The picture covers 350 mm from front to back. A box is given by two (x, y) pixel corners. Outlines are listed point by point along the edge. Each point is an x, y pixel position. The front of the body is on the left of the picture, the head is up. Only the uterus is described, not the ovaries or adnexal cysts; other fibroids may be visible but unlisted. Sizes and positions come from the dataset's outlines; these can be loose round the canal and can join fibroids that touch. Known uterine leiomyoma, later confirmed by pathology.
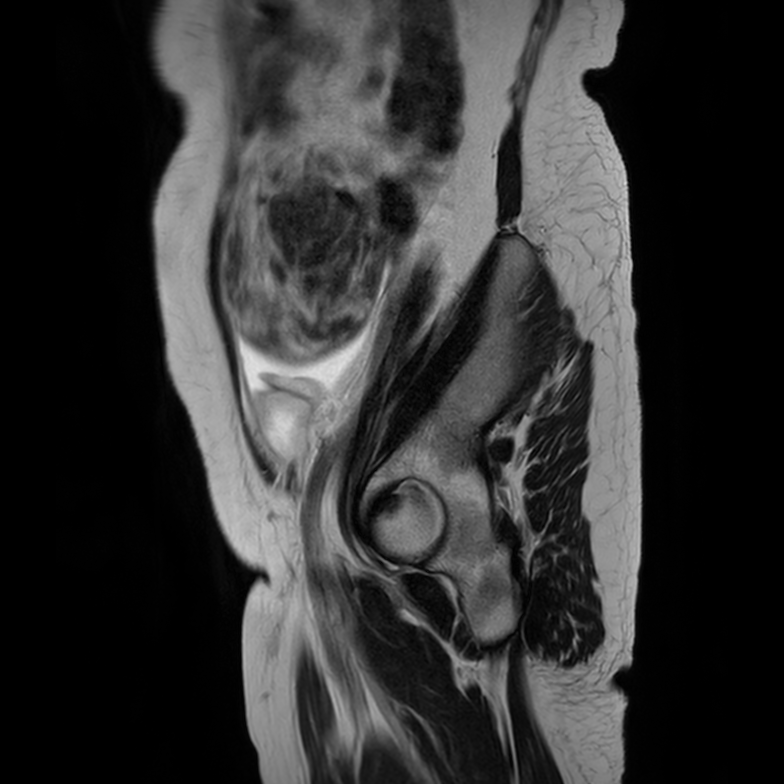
Pelvic MRI, sagittal T2-weighted image.
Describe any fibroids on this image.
A 101 x 71 mm leiomyoma is seen. It has heterogeneous T2 signal.
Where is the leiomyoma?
Box (224, 139)-(385, 362).
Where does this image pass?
The slice passes through fibroid tissue at the edge of the uterus.